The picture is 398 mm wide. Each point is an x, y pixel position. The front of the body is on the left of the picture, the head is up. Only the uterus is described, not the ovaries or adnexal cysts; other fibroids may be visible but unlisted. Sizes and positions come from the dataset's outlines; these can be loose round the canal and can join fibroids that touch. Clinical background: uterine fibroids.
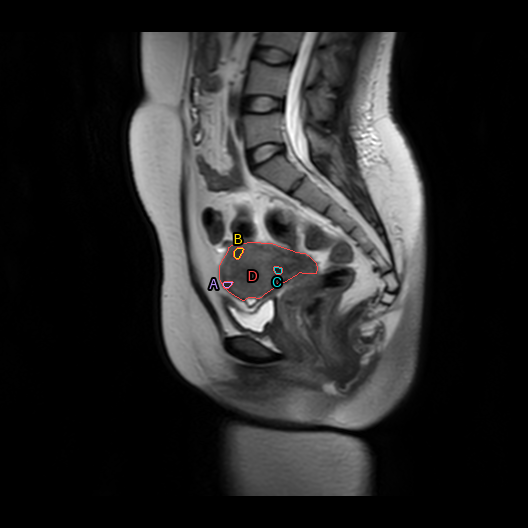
MRI of the female pelvis, T2-weighted sagittal section, with lettered outlines.
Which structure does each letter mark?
A: fibroid 3
B: fibroid 1
C: fibroid 2
D: myometrium
This image runs through the lateral part of the uterus, away from the endometrium. This slice shows at least three fibroids. Fibroid 1 at (237, 253): 10 x 6 mm, intramural. Fibroid 2 at (277, 270): 7 x 6 mm, intramural. Fibroid 3 at (226, 284): 8 x 5 mm, intramural.